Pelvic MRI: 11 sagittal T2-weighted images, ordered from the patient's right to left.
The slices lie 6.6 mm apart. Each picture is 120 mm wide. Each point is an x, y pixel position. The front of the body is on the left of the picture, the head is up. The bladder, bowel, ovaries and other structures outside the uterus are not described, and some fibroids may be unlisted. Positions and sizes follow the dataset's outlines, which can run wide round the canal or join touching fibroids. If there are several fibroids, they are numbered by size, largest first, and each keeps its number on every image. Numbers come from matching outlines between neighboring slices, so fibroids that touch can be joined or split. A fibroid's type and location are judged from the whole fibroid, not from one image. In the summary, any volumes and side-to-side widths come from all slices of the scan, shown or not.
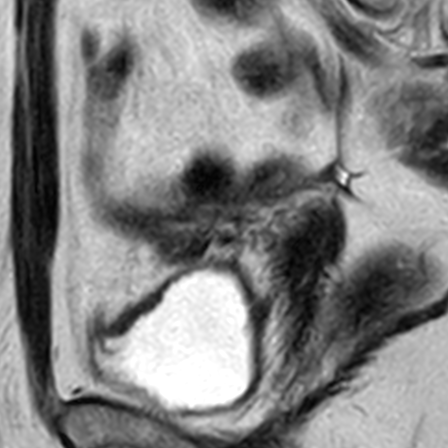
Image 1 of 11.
The plane lies through the cervix.
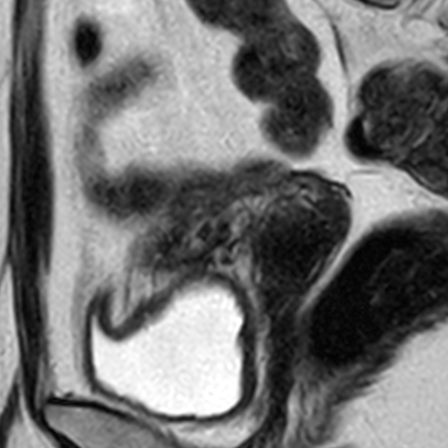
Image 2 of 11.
The plane lies through the cervix, with little or none of the uterine body in plane.
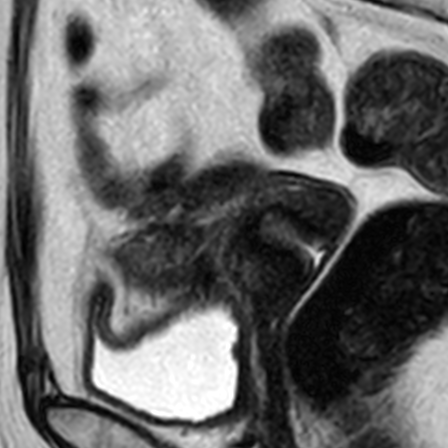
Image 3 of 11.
The plane lies through the cervix and its canal but beside the endometrium.
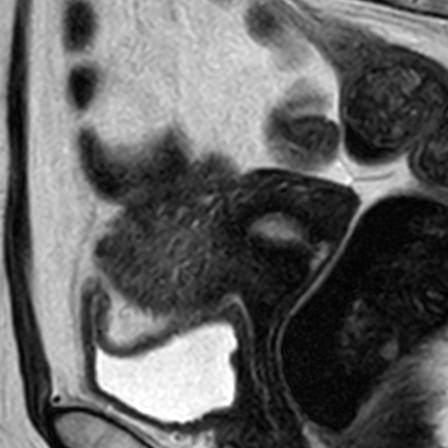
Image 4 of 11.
The plane lies through the endocervical canal, with the endometrium out of plane.
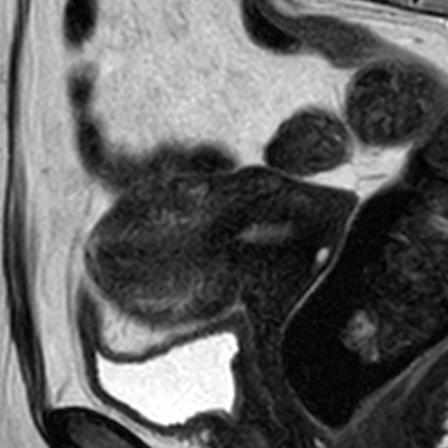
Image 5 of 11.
This image runs through the endocervical canal and the edge of the endometrial canal. There is a nabothian cyst of 4 mm.
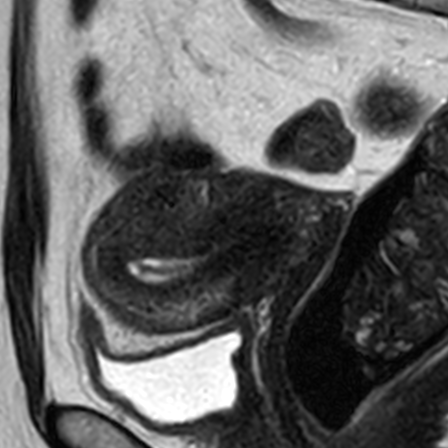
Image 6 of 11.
The slice passes through the body of the uterus and its endometrium.
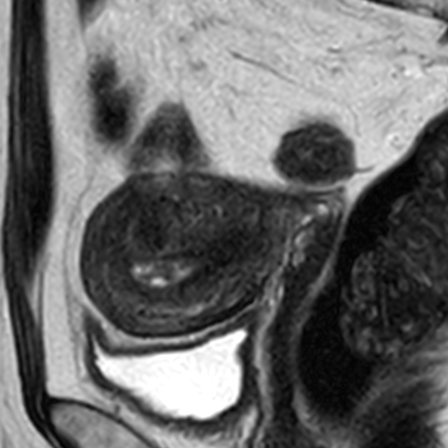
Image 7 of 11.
Level: through the body of the uterus and its endometrium. There is a 1.1 x 0.9 cm fibroid in the posterior uterine body at (150, 236). It is T2 hypointense to the myometrium.
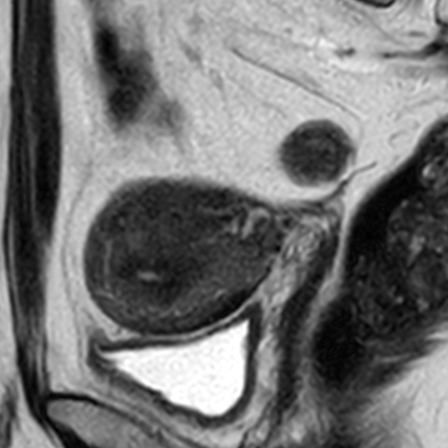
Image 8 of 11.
Level: through the edge of the endometrial canal.
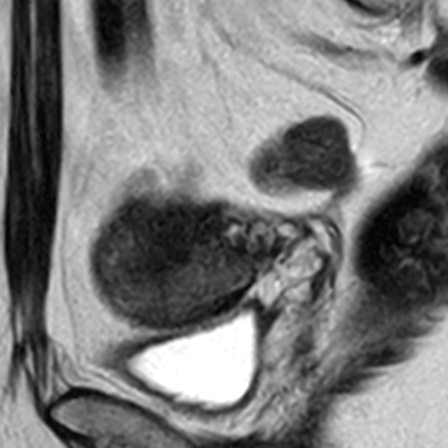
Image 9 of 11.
The slice passes through the left lateral part of the uterus.
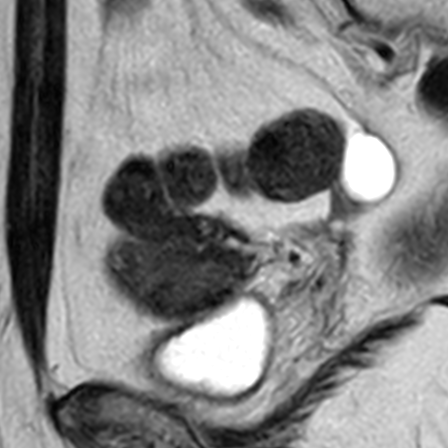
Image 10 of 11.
Level: through the left lateral part of the uterus, away from the endometrium.
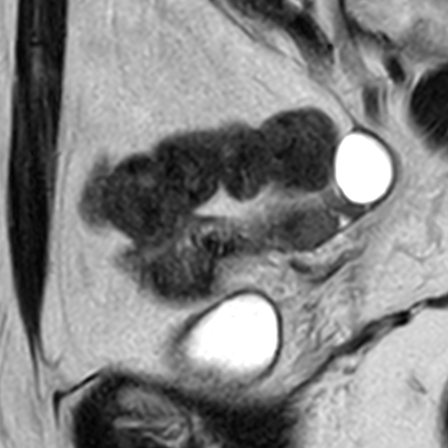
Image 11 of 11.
The slice passes through the left lateral part of the uterus.
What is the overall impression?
- The uterus lies anteverted.
- A single fibroid is recorded.
- The fibroid (image 7): 1.1 x 0.9 cm, in the posterior body, T2 hypointense to the myometrium.
- One nabothian cyst of 4 mm.
- Pathology after surgery confirmed uterine fibroids.